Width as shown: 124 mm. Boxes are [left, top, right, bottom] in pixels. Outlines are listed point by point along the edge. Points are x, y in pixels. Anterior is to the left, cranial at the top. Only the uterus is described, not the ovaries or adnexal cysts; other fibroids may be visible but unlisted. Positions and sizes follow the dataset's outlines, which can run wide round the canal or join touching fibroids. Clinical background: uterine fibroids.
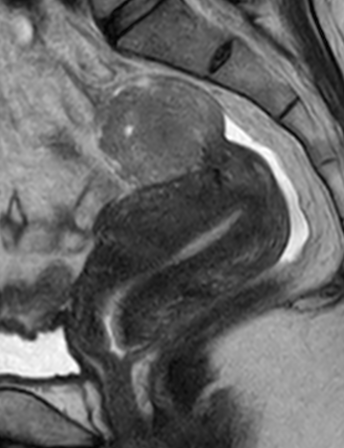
MRI of the pelvis, sagittal T2 slice, cropped.
The plane lies through the endometrial and endocervical canals. The uterus lies retroverted. A subserosal fibroid off the anterior fundus measures 46 x 41 mm. More than half of it projects beyond the myometrium. It has intermediate T2 signal.
[{"name": "uterus with any fibroids", "at": "outline 145,76 174,78 207,93 221,112 221,138 264,159 285,211 288,243 275,268 220,299 160,299 154,306 160,334 124,358 84,356 68,342 67,296 96,242 103,207 138,187 99,148 104,109 118,86"}, {"name": "endometrial and endocervical canal", "at": "outline 241,207 246,208 244,213 225,237 197,254 166,264 125,298 120,308 120,330 128,345 127,355 118,358 105,351 103,331 94,314 93,296 150,273 164,263 177,246 226,220"}, {"name": "fibroid", "at": "outline 145,76 174,78 195,87 220,108 220,144 202,170 185,180 135,185 115,170 99,148 104,109 113,91 129,79"}]